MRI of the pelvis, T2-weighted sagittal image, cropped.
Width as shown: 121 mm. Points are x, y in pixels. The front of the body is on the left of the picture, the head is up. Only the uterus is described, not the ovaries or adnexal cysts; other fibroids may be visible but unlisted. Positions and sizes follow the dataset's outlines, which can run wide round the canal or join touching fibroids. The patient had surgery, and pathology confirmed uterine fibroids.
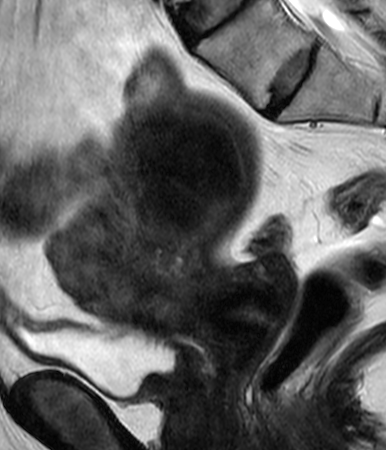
This image runs through the cervix and its canal but beside the endometrium. There is a 4.1 x 3.6 cm myoma. On T2 it is hypointense relative to the myometrium.
The myometrium lies at (119, 266).
The endocervical canal is seen at (246, 313).
Myoma: (185, 170).